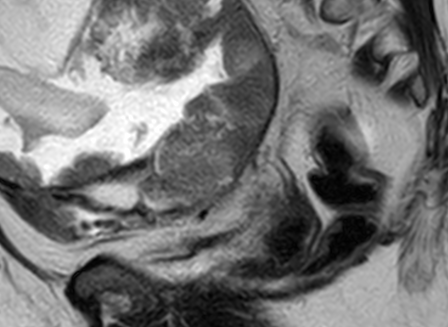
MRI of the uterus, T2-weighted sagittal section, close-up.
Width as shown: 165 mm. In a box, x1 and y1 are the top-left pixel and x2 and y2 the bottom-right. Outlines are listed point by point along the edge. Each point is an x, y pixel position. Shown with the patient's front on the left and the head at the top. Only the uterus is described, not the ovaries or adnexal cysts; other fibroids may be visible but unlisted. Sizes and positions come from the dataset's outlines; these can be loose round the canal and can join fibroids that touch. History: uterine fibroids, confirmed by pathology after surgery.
The slice passes through the cervix, with little or none of the uterine body in plane.
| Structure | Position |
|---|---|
| cervix | box x1=268 y1=218 x2=308 y2=264 |